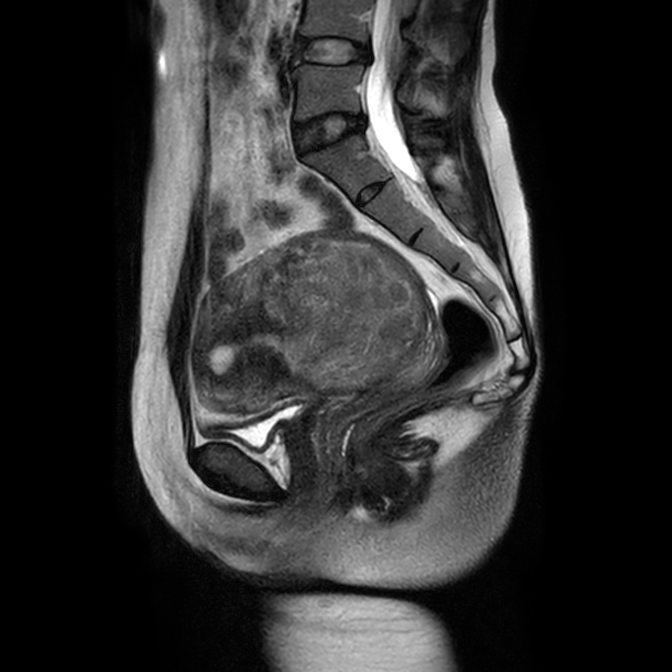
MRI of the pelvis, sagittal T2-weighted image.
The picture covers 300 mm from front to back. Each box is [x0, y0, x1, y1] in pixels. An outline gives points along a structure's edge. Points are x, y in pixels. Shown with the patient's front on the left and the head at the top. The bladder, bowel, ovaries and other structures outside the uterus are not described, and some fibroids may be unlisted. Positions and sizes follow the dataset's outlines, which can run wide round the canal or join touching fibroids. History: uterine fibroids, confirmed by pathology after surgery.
This image runs through the uterine canal. A fibroid measures 8.2 x 6.9 cm.